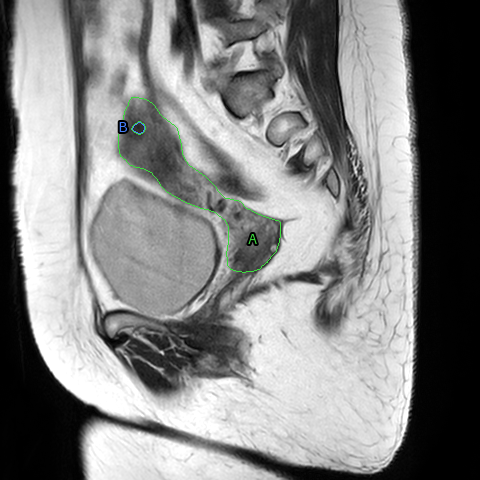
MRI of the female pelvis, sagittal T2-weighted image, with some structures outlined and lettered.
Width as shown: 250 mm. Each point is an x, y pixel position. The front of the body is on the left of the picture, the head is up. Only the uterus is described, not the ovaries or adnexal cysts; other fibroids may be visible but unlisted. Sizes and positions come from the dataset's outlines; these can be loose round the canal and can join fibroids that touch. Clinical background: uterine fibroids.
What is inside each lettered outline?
A: myometrium
B: leiomyoma
This image runs through the lateral part of the uterus, away from the endometrium. A 7 x 6 mm intramural leiomyoma is seen at (139, 128).